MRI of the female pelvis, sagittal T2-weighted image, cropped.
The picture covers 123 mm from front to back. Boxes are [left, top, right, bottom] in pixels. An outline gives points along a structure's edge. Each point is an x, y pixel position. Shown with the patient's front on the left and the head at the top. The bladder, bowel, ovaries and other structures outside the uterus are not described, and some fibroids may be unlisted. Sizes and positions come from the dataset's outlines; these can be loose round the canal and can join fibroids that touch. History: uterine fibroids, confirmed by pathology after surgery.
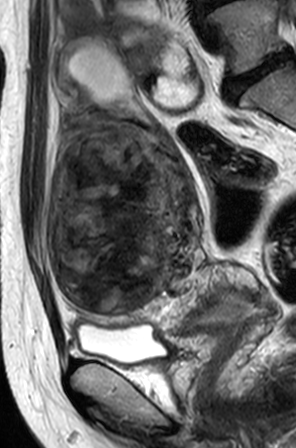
The plane lies through the lateral part of the uterus. A fibroid measures 7.7 x 5.5 cm. It has heterogeneous T2 signal.